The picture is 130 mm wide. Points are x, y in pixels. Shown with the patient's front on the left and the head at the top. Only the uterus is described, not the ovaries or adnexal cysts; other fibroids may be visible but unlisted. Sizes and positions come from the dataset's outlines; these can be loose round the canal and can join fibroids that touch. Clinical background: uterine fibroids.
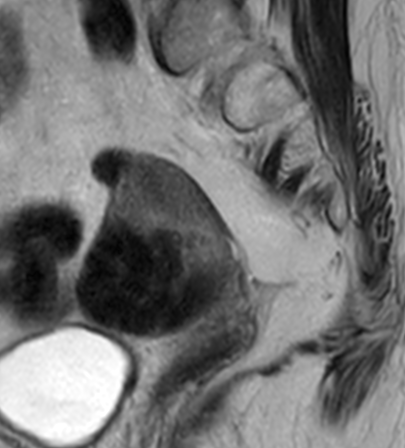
Pelvic MRI, sagittal T2 slice, cropped.
This image runs through the myometrium beside the endometrial canal. This slice shows at least two fibroids. Fibroid 1 at (140, 285): 45 x 40 mm, intramural/subserosal. Fibroid 2 at (109, 167): 13 x 13 mm, subserosal. Both are T2 hypointense to the myometrium. Fibroid 1 lies mostly within the myometrium and has a subserosal part.